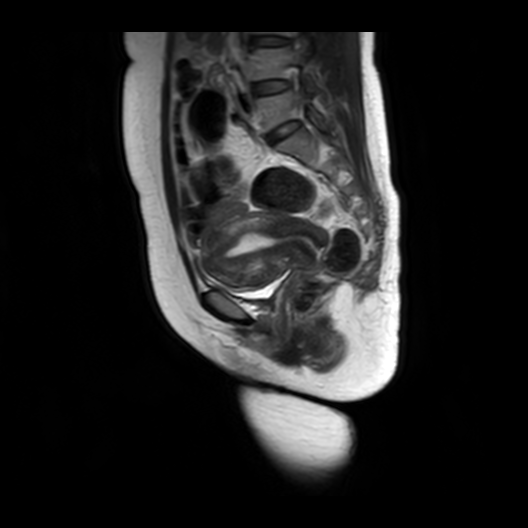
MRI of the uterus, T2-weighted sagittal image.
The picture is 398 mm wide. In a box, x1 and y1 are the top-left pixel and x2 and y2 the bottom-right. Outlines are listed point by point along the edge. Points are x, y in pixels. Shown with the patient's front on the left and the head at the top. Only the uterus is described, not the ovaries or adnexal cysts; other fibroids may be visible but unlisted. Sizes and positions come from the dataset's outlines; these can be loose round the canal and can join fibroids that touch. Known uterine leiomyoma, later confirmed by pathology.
This image runs along the endocervical canal and up the endometrial canal. Anteverted uterus. The uterus is 99 x 56 mm on this image, fibroids included. An intramural fibroid in the posterior fundus at (214, 237) measures 16 x 8 mm. It is hypointense to the myometrium on T2. The endometrium is about 13 mm thick on this image.